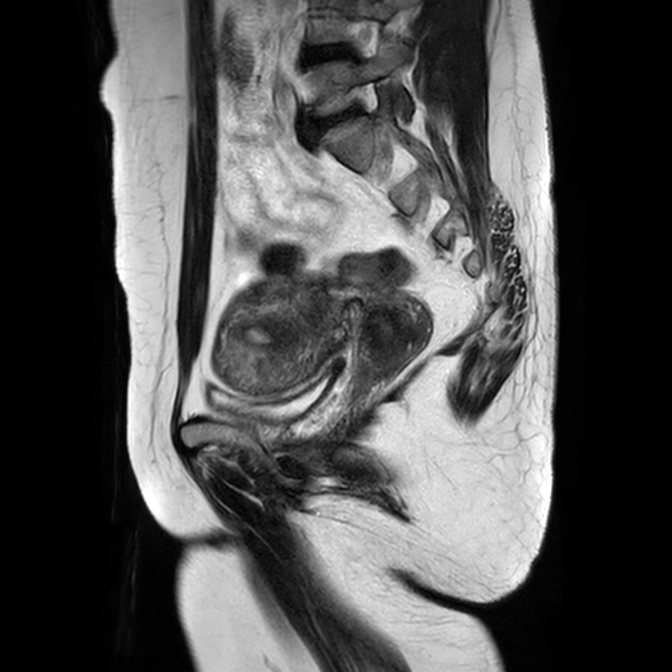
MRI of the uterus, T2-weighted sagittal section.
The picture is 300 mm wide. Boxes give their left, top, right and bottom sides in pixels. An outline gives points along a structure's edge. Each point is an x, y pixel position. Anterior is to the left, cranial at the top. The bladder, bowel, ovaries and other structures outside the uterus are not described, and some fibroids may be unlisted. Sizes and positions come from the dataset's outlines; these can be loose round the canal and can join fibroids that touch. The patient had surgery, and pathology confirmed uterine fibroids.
The slice passes through the body of the uterus and its endometrium.
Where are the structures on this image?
The uterus with any fibroids lies at outline (293, 273) (382, 284) (408, 293) (429, 313) (427, 341) (381, 383) (357, 329) (342, 349) (300, 382) (265, 394) (224, 383) (213, 368) (212, 350) (230, 301) (257, 280).
Endometrial canal: box left=245, top=327, right=267, bottom=341.